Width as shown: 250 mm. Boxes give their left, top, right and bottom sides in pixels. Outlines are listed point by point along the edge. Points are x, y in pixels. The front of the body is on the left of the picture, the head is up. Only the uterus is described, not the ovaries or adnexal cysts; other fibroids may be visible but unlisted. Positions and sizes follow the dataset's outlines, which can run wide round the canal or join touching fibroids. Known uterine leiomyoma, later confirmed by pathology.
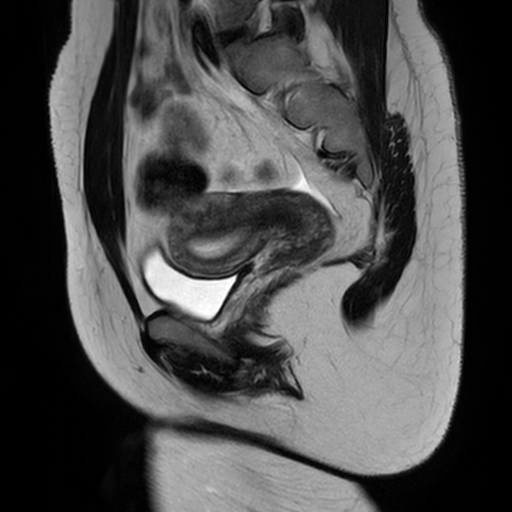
MRI of the pelvis, T2-weighted sagittal section.
The slice passes through the body of the uterus and its endometrium. A 17 x 14 mm leiomyoma is seen high in the posterior body, near the fundus at (197, 208). It is T2 isointense to the myometrium. The endometrium is about 8 mm thick on this image.